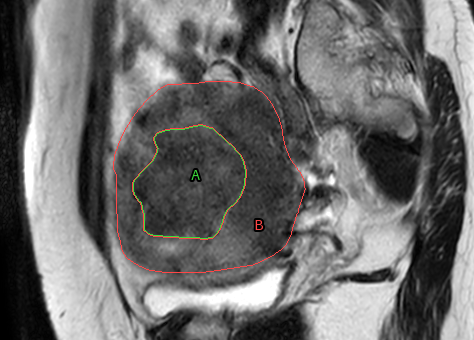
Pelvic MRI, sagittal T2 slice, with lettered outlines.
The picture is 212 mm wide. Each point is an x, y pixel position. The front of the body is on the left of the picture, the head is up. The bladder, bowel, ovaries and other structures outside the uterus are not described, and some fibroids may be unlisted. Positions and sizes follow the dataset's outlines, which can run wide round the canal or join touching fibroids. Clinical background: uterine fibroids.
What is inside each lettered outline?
A: fibroid
B: myometrium
This image runs through the lateral part of the uterus. A 55 x 47 mm fibroid is seen. It is T2 isointense to the myometrium.